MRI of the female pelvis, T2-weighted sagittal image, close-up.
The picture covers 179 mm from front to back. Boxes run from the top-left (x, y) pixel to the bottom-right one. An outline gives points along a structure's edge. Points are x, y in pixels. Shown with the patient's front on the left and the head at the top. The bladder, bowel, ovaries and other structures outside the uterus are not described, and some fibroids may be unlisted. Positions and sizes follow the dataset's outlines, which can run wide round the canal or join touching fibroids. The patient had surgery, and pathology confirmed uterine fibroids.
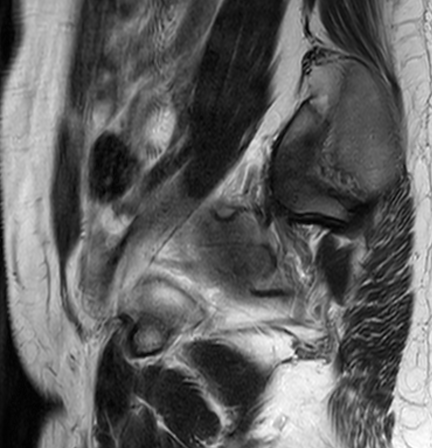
The plane lies through fibroid tissue at the edge of the uterus. There is a 32 x 22 mm leiomyoma.
The leiomyoma is seen at box (201, 215) to (268, 281).